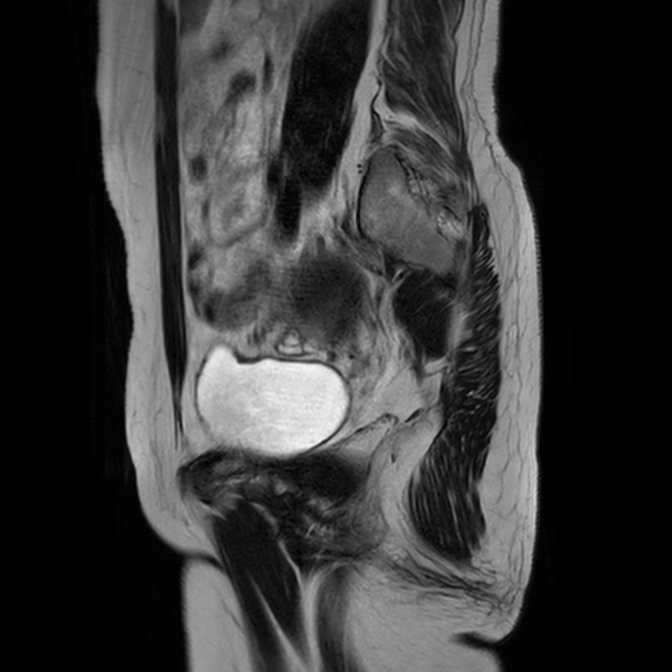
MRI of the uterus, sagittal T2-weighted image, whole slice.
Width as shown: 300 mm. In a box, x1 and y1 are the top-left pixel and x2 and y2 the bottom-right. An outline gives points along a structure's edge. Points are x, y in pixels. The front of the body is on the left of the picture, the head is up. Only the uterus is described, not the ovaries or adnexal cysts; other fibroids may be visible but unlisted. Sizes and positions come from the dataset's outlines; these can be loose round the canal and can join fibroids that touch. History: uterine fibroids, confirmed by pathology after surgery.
The slice passes through the lateral part of the uterus, away from the endometrium. There is a 3.1 x 2.7 cm leiomyoma. It is hypointense to the myometrium on T2.
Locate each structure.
Whole uterus: box x1=280 y1=261 x2=366 y2=345.
The leiomyoma lies at box x1=296 y1=271 x2=356 y2=338.